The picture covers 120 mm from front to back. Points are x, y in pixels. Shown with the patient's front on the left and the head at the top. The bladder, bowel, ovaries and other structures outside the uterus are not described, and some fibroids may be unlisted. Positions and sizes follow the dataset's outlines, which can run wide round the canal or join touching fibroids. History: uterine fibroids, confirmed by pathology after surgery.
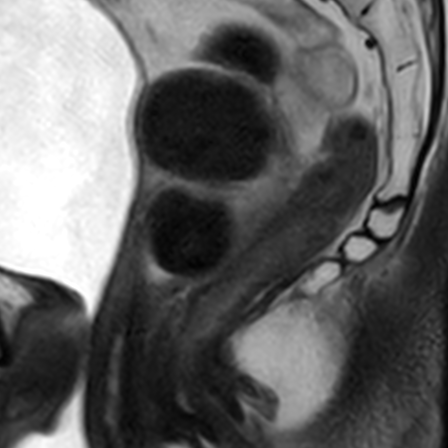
MRI of the female pelvis, T2-weighted sagittal image, close-up.
Level: through the myometrium, with the endometrium out of plane. This slice shows at least two myomas. Myoma 1 at (197, 127): 3.7 x 3.2 cm, intramural/subserosal. Myoma 2 at (190, 237): 2.6 x 2.4 cm, intramural. Both are T2 hypointense to the myometrium. Myoma 1 lies mostly within the myometrium and has a subserosal part.